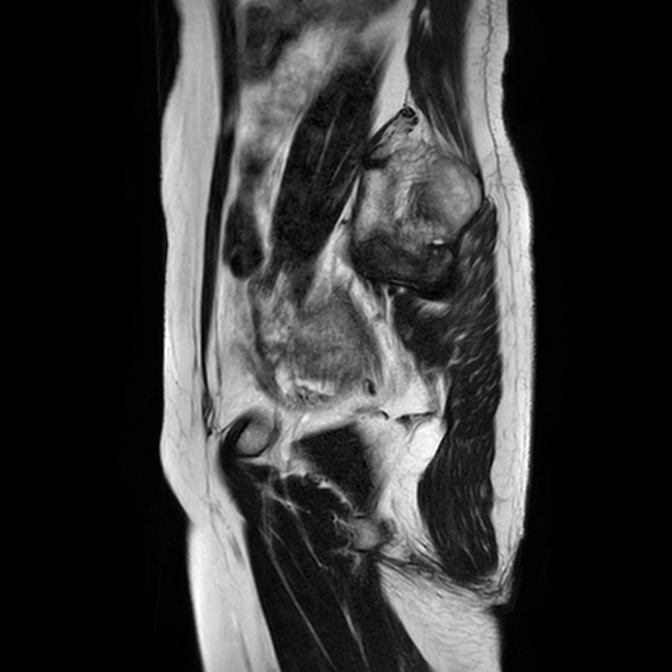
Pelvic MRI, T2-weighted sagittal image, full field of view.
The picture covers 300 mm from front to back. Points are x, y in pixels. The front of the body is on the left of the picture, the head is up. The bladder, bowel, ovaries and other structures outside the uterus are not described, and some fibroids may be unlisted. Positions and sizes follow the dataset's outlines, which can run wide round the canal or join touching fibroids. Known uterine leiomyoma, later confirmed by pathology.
This image runs through the lateral part of the uterus, away from the endometrium.
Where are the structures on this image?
The myometrium is seen at (331, 355).